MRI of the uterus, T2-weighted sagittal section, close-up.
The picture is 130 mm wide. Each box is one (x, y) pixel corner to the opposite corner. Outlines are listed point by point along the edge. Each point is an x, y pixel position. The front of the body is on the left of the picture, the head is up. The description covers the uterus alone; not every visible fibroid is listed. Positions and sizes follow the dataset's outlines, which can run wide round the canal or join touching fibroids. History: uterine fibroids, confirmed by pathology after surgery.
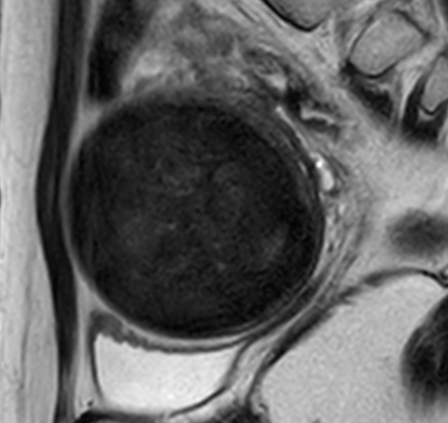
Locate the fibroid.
Box (72, 105) to (311, 331).
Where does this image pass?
The slice passes through the lateral part of the uterus.
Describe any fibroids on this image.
There is a 74 x 66 mm intramural/subserosal fibroid. It lies mostly within the myometrium and has a subserosal part. It is T2 hypointense to the myometrium.